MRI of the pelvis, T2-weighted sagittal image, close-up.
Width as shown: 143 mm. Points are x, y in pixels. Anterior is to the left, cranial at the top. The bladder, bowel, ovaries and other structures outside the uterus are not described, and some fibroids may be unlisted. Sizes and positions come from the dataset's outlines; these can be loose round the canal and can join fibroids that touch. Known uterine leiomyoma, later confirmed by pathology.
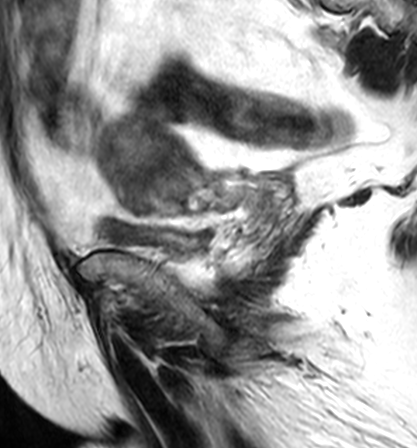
Level: through the lateral part of the uterus.
Myometrium: (152, 171).